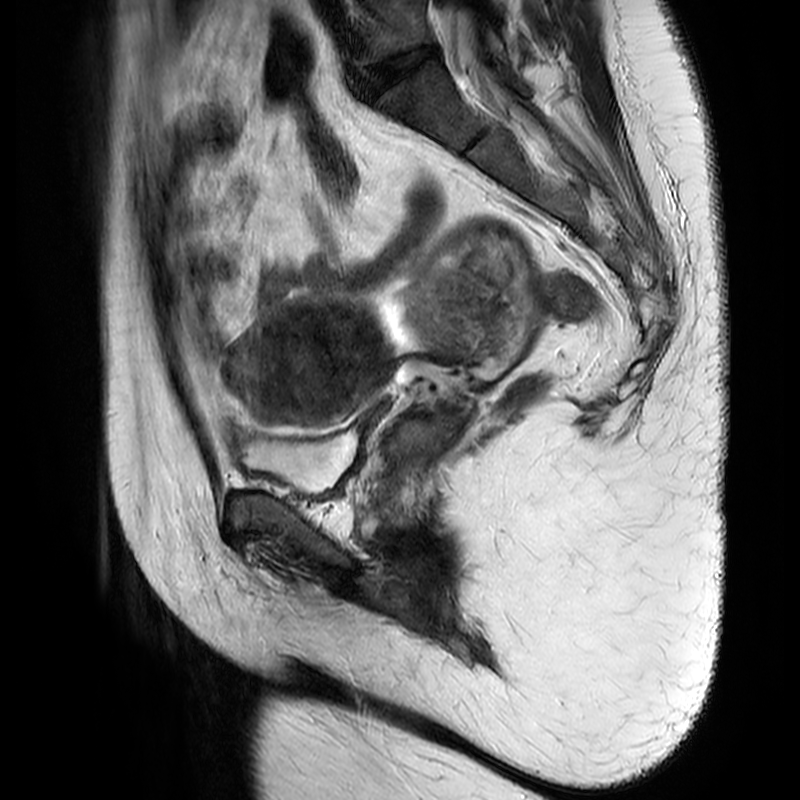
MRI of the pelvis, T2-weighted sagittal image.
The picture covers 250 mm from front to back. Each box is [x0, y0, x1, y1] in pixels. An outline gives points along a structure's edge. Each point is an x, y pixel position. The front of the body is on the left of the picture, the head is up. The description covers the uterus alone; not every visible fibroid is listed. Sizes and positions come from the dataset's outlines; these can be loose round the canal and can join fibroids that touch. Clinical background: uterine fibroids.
Findings: The plane lies through the lateral part of the uterus, away from the endometrium. A 5.7 x 4.2 cm myoma is seen. It is T2 hypointense to the myometrium.
Impression: Uterine myoma, 5.7 x 4.2 cm in this plane.